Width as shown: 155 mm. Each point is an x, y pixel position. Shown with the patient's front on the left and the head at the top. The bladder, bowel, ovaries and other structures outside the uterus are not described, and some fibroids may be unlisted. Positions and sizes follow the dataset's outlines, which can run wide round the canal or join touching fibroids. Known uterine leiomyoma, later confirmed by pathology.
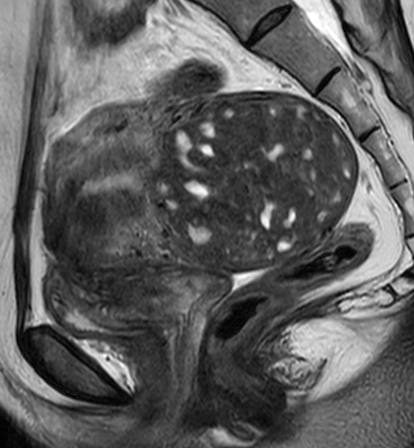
MRI of the pelvis, sagittal T2 slice.
The slice passes through the endometrial canal. A 7.7 x 7.2 cm subserosal fibroid is seen. It is heterogeneous on T2, with areas of lower and higher signal.
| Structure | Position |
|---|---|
| myometrium | (113, 247) |
| endometrium | (124, 177) |
| fibroid | (256, 179) |